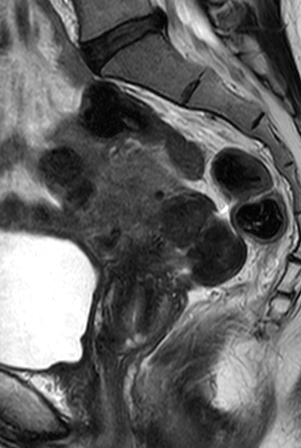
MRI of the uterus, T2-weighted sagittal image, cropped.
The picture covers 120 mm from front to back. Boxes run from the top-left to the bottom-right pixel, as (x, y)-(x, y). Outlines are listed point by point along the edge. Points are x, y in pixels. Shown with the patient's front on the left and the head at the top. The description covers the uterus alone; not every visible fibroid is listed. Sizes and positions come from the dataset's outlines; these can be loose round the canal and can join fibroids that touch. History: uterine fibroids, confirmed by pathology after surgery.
This image runs through the endocervical canal, with the endometrium out of plane. This slice shows at least four fibroids. Fibroid 1 at (219, 253): 26 x 21 mm. Fibroid 2 at (65, 170): 28 x 19 mm, intramural/subserosal. Fibroid 3 at (183, 223): 20 x 16 mm, intramural. Fibroid 4 at (108, 242): 12 x 8 mm, intramural. All are hypointense to the myometrium on T2. Fibroid 1 is larger on neighboring slices. There are nabothian cysts, up to 5 mm.